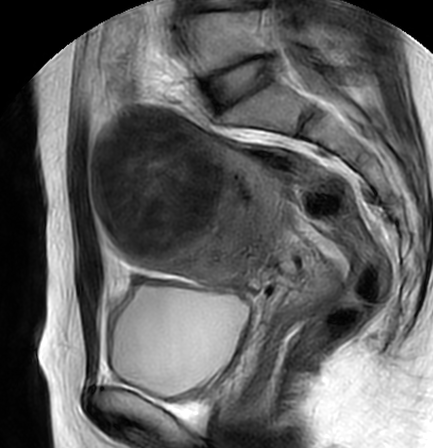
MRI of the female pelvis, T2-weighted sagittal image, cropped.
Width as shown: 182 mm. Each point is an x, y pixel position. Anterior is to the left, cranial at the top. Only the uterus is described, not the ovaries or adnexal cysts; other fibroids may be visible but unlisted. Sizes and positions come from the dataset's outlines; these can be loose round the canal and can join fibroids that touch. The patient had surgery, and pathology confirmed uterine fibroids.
The slice passes through the lateral part of the uterus, away from the endometrium. A 65 x 55 mm intramural/subserosal fibroid is seen. It lies mostly within the myometrium and has a subserosal part. It is hypointense to the myometrium on T2.
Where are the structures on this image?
The myometrium is seen at (255, 216).
Fibroid: (152, 184).